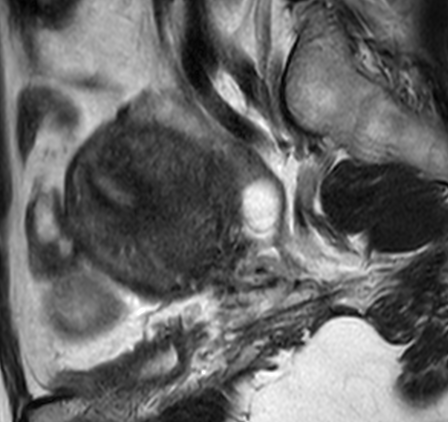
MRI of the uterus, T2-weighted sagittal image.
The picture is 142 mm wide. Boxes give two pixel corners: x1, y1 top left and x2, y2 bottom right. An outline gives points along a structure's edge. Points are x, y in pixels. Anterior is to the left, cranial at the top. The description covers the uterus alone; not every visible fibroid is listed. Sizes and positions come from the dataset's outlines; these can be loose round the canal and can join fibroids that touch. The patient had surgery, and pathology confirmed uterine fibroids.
The slice passes through the endometrial canal. A 24 x 21 mm intramural fibroid is seen at (184, 238). It is about isointense to the myometrium on T2.